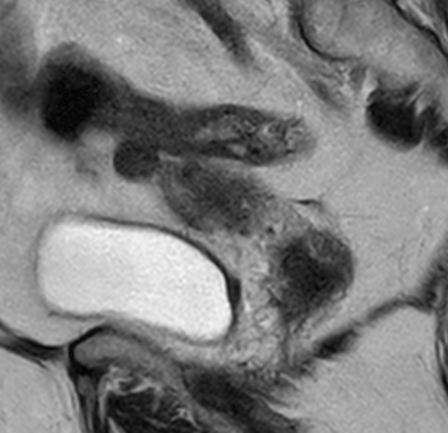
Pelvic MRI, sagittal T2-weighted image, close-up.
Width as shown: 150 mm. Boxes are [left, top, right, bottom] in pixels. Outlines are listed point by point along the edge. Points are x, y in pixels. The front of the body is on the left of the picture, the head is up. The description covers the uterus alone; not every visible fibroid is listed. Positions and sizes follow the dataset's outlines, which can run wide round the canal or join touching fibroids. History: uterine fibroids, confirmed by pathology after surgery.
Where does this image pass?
The plane lies through the myometrium, with the endometrium out of plane.
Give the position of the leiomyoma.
Box [115, 137, 159, 180].
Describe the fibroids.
There is a 16 x 16 mm subserosal leiomyoma at (136, 159). More than half of it projects beyond the myometrium. It is hypointense to the myometrium on T2.